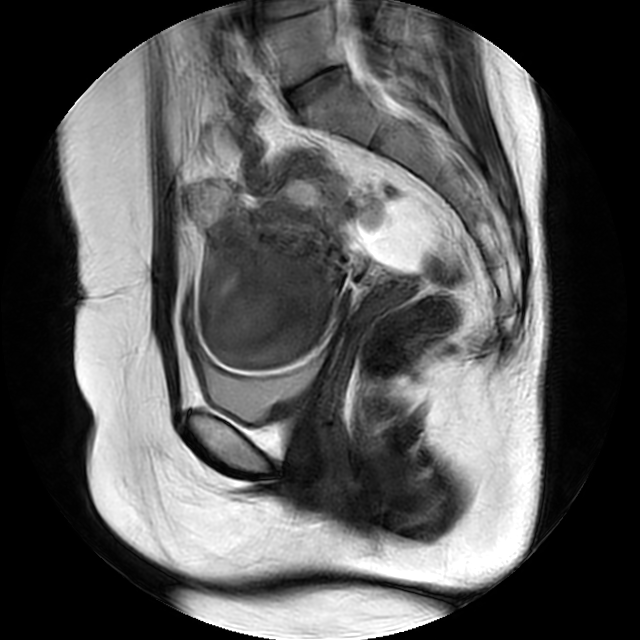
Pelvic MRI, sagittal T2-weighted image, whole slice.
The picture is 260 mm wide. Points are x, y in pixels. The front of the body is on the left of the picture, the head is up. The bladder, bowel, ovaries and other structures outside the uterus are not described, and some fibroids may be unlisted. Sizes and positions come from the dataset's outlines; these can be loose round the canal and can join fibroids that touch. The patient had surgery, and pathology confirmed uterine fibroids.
The plane lies through the lateral part of the uterus. A subserosal fibroid measures 56 x 54 mm. It is mostly exophytic. It is about isointense to the myometrium on T2.